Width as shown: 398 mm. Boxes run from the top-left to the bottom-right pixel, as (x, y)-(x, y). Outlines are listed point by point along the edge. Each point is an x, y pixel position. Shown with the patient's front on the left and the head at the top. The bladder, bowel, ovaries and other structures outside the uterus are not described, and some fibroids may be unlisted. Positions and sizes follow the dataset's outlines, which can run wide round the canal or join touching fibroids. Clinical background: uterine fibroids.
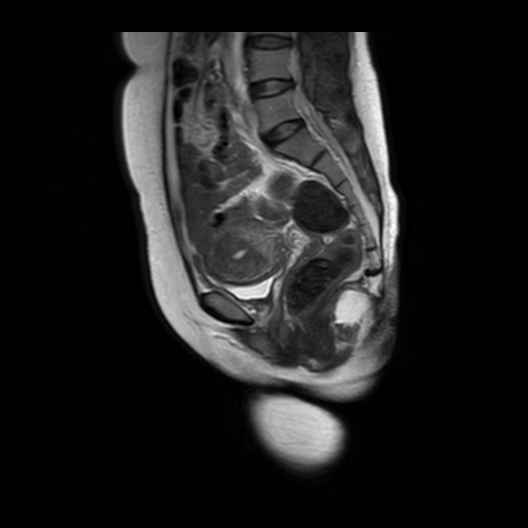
MRI of the female pelvis, T2-weighted sagittal image, full field of view.
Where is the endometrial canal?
Box (231, 249)-(249, 258).
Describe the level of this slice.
Level: through the endometrial canal.